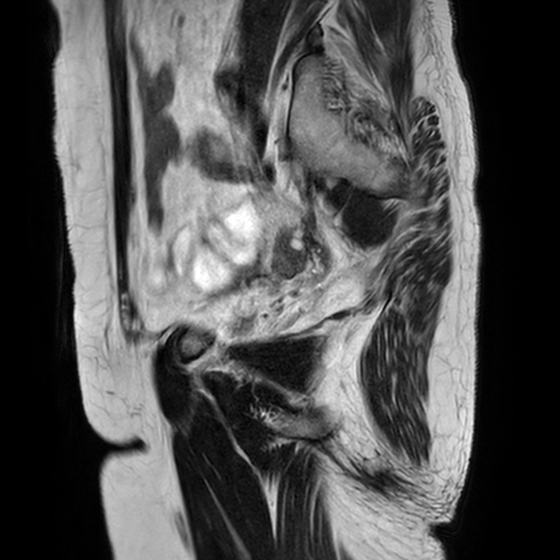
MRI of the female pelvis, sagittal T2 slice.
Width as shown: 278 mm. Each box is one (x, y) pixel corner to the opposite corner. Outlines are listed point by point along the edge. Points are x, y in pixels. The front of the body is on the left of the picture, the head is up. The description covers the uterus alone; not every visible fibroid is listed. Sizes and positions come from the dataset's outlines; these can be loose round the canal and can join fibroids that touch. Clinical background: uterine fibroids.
The slice passes through the lateral part of the uterus, away from the endometrium.
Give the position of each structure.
The uterus lies at box (272, 225) to (305, 277).